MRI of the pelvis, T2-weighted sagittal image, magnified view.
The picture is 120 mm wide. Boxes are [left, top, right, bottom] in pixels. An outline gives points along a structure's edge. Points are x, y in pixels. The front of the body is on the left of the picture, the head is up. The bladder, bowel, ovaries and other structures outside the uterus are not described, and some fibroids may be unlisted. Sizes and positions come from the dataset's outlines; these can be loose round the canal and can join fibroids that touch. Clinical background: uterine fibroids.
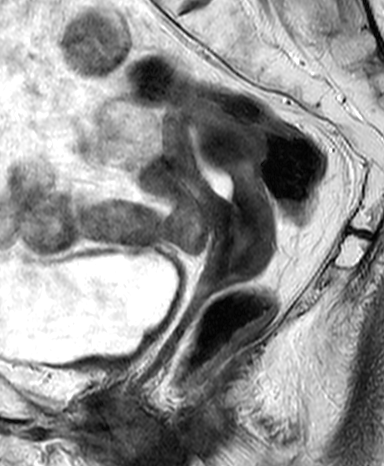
The plane lies along the endocervical canal and up the endometrial canal. There is a 1.4 x 1.1 cm fibroid in the posterior uterine body at (223, 148). On T2 it is hypointense relative to the myometrium.